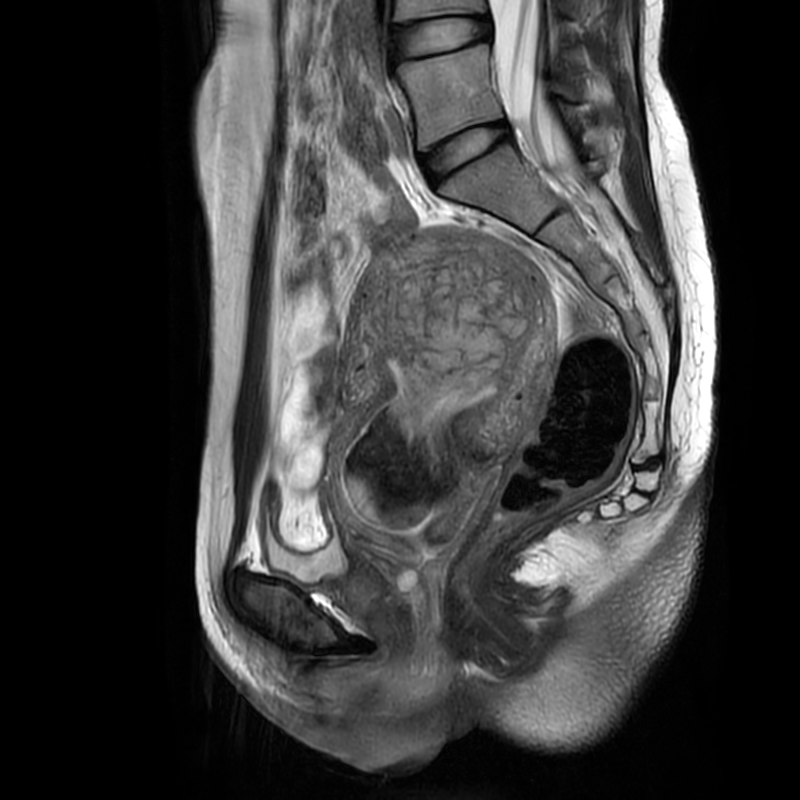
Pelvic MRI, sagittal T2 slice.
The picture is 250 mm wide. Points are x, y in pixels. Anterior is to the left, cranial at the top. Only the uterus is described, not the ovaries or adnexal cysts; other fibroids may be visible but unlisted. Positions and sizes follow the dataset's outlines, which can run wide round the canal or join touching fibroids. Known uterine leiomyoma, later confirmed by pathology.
The plane lies through the endometrial and endocervical canals. A 93 x 54 mm fibroid is seen. It has heterogeneous T2 signal.